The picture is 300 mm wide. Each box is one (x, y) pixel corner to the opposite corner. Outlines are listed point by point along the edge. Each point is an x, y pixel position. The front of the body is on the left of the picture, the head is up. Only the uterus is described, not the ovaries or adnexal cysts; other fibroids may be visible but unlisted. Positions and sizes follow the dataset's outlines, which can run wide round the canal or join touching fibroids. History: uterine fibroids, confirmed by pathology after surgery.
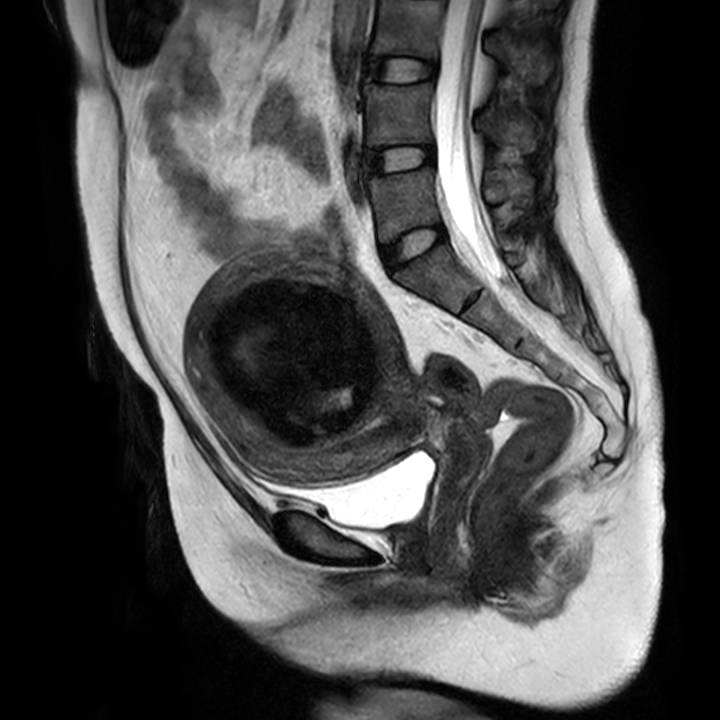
MRI of the uterus, T2-weighted sagittal image, whole slice.
Level: through the body of the uterus and its endometrium. A 76 x 68 mm leiomyoma is seen in the posterior body. It is T2 hypointense to the myometrium.
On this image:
- Uterus: outline 277,246 319,250 345,262 386,301 408,369 423,390 426,427 413,444 301,483 254,469 207,417 182,366 181,333 190,309 222,264 253,249
- Endometrium: outline 380,417 383,417 385,419 383,424 367,429 358,435 324,449 317,451 291,451 279,449 276,447 293,450 322,449 329,445 333,445 338,441 359,432 360,430 372,421
- Leiomyoma: outline 296,279 346,294 357,305 375,337 378,366 372,398 356,422 343,433 299,447 261,432 233,409 216,383 206,342 228,296 261,282